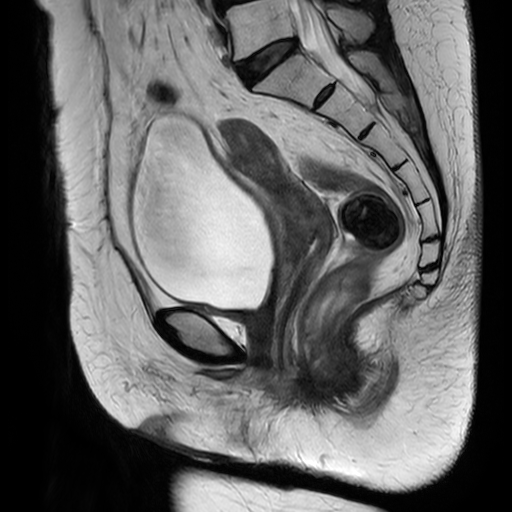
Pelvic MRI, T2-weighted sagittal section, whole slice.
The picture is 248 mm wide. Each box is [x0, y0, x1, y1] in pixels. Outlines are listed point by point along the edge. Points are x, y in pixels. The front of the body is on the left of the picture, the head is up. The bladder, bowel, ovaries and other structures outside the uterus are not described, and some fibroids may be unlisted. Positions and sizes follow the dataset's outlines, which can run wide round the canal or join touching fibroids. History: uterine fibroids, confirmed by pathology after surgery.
The slice passes through the edge of the endometrial canal. A 20 x 15 mm intramural fibroid is seen at (255, 159). It is about isointense to the myometrium on T2.